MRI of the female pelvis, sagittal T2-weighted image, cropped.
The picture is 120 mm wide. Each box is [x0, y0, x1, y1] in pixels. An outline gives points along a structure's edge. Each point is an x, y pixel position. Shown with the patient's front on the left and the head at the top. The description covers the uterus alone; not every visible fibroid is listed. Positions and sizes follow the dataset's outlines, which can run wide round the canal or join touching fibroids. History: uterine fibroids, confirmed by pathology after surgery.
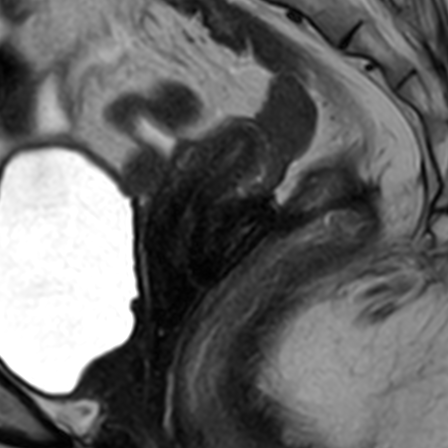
The plane lies along the endocervical canal and up the endometrial canal. In this plane the uterus measures 58 x 30 mm, fibroids included. There is an 8 x 6 mm intramural/subserosal fibroid. It lies mostly within the myometrium and has a subserosal part.
[{"name": "uterus", "at": "box [146, 115, 286, 316]"}, {"name": "endometrial and endocervical canal", "at": "box [174, 143, 240, 290]"}, {"name": "fibroid", "at": "box [176, 143, 197, 168]"}]